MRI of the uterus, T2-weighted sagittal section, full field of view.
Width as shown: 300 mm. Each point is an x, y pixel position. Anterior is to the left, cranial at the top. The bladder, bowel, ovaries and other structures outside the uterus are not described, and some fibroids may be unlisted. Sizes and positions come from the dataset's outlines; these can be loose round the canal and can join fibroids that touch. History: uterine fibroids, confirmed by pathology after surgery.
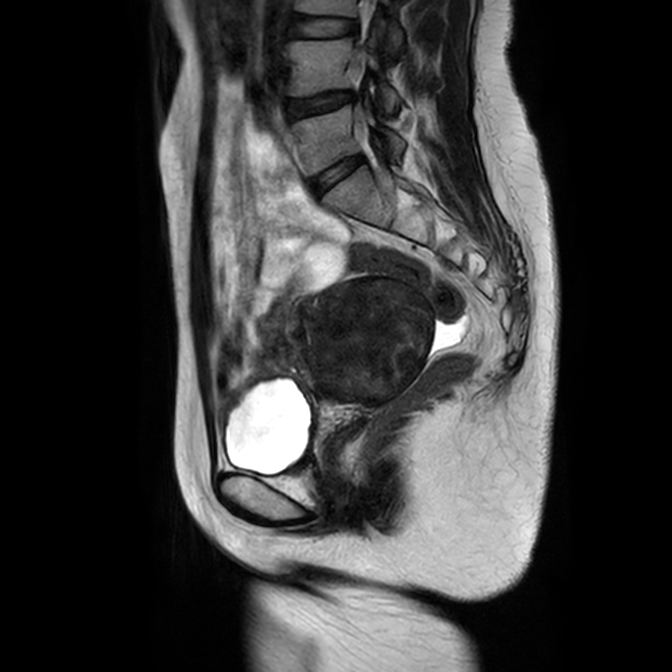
This image runs through the uterine canal. A myoma measures 62 x 56 mm.